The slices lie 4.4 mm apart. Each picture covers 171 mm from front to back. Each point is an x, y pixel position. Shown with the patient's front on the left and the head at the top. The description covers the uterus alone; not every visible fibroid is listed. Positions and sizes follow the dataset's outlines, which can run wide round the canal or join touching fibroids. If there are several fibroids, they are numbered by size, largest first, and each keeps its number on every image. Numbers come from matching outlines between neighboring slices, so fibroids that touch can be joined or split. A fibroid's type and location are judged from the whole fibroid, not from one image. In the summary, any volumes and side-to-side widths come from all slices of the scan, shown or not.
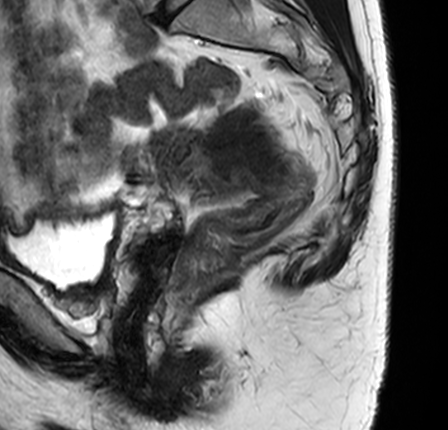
Pelvic MRI: 11 sagittal T2-weighted images, ordered from the patient's right to left.
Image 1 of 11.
This image runs through the right lateral part of the uterus, away from the endometrium. There is a 29 x 26 mm fibroid at (244, 142). It is larger on neighboring slices.
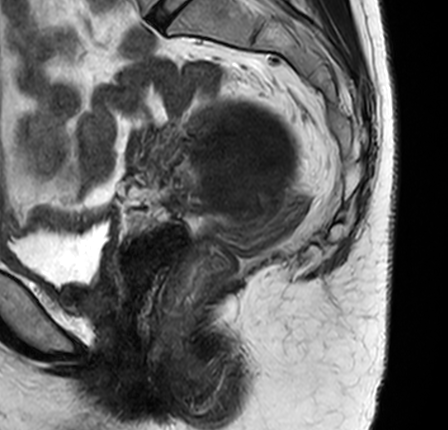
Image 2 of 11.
The slice passes through the right lateral part of the uterus. A fibroid measures 48 x 46 mm.
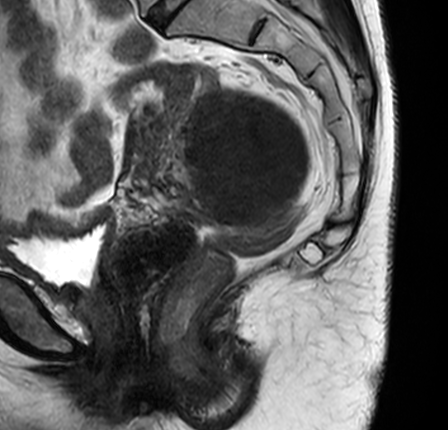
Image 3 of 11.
The plane lies through the right lateral part of the uterus. A fibroid measures 54 x 49 mm.
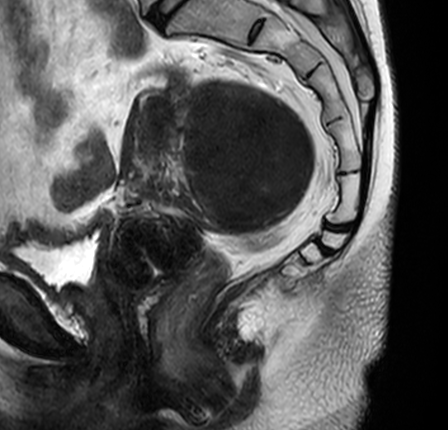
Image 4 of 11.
This image runs through the endocervical canal, with the endometrium out of plane. There is a 61 x 60 mm transmural (submucosal/subserosal) fibroid in the posterior body.
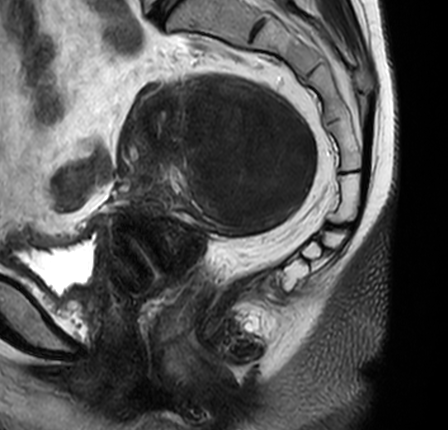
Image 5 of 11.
This image runs through the endocervical canal and the edge of the endometrial canal. A 63 x 56 mm transmural (submucosal/subserosal) fibroid is seen in the posterior uterine body.
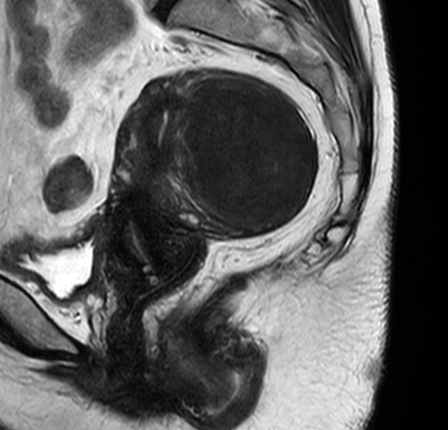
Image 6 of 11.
The slice passes through the endocervical canal and the edge of the endometrial canal. There is a 66 x 64 mm transmural (submucosal/subserosal) fibroid in the posterior uterine body. It has heterogeneous T2 signal. There are nabothian cysts, up to 4 mm.
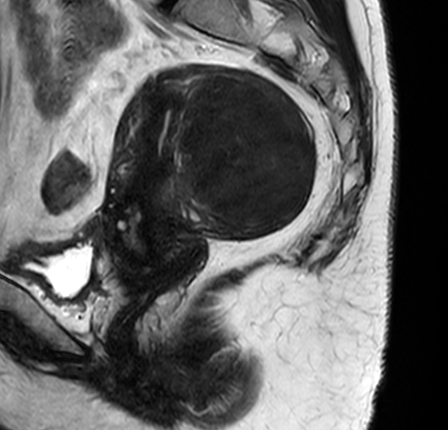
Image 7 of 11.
Level: through the body of the uterus and its endometrium. A 68 x 56 mm transmural (submucosal/subserosal) fibroid is seen in the posterior uterine body. There is a nabothian cyst of 3 mm.
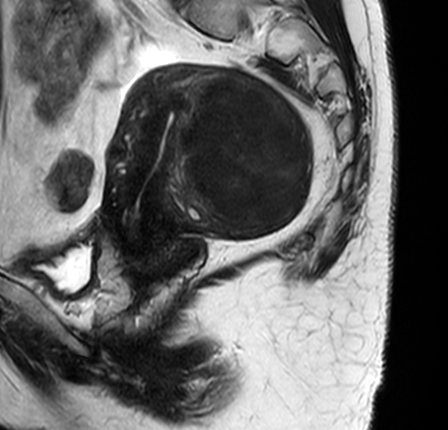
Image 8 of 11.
This image runs through the endometrial canal. A transmural (submucosal/subserosal) fibroid in the posterior uterine body measures 67 x 58 mm.
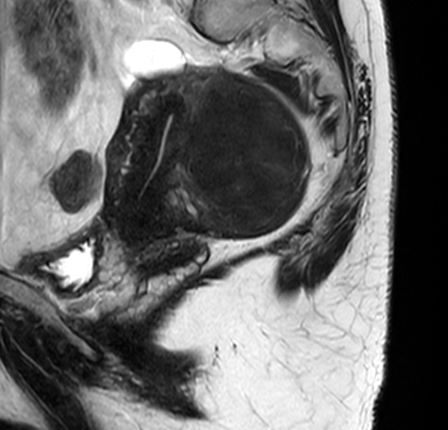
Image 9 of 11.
Level: through the endometrial canal. A 66 x 53 mm transmural (submucosal/subserosal) fibroid is seen in the posterior body.
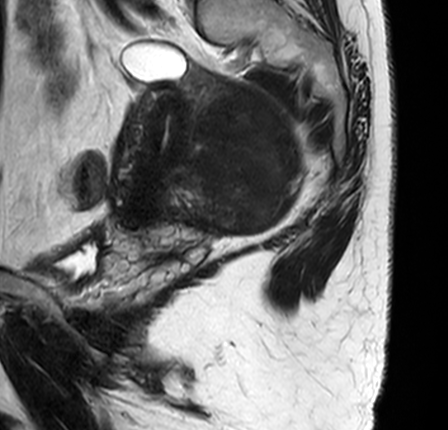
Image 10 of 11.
Level: through the myometrium, at the margin of the endometrial canal. A 58 x 45 mm transmural (submucosal/subserosal) fibroid is seen in the posterior uterine body.
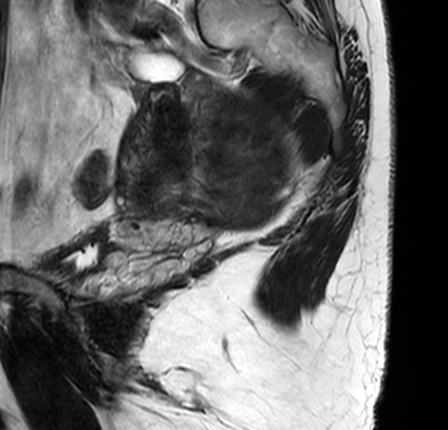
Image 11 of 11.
Level: through the left lateral part of the uterus. A fibroid measures 44 x 31 mm.
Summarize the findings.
- One fibroid is recorded.
- The fibroid (image 6): 66 x 64 x 48 mm, transmural (submucosal/subserosal), in the posterior uterine body, heterogeneous T2 signal.
- Nabothian cysts measure up to 4 mm.
- Pathology after surgery confirmed uterine fibroids.